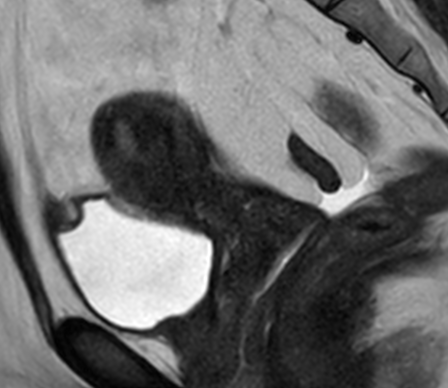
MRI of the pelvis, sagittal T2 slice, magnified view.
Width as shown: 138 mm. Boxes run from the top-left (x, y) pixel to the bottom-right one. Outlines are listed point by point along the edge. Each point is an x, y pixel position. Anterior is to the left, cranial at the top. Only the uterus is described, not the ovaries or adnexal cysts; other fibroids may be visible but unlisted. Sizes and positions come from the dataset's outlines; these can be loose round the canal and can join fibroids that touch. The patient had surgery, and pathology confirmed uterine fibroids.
The slice passes through the endometrial canal.
[{"name": "uterus with any fibroids", "at": "outline 140,94 166,95 188,111 208,167 219,177 312,209 298,241 267,272 241,277 206,224 132,203 108,182 94,145 95,114 111,98"}, {"name": "endometrium", "at": "box (114, 121) to (132, 158)"}]